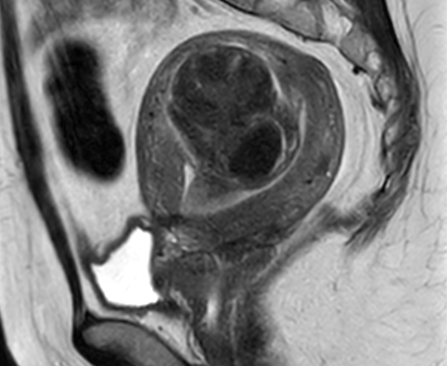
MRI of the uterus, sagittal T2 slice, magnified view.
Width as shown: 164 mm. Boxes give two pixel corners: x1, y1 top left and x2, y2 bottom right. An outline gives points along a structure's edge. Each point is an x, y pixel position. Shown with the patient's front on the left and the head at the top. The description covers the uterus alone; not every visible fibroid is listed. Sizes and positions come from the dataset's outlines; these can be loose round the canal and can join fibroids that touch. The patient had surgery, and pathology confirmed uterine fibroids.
Findings: The plane lies through the endometrial canal. A 61 x 52 mm submucosal leiomyoma is seen. It borders the endometrium but lies partly within the myometrium.
Impression: Submucosal uterine leiomyoma, 61 x 52 mm in this plane.